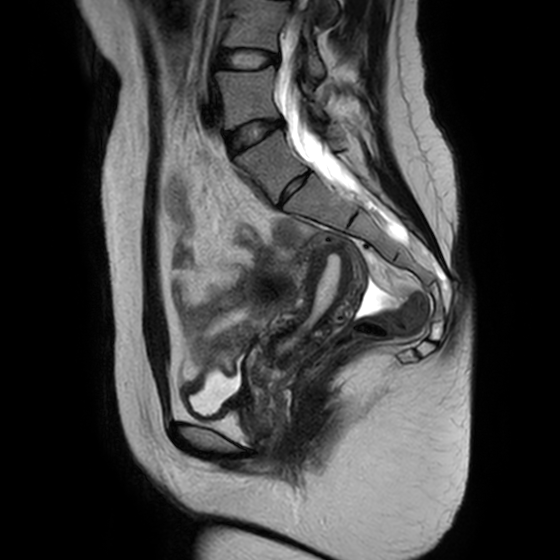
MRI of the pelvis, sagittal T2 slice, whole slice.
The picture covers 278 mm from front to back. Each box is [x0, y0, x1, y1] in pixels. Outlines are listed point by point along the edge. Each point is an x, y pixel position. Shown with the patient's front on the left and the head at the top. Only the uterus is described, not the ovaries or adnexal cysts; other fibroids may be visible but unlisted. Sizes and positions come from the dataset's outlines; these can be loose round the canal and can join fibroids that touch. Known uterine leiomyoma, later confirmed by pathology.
This image runs along the endocervical canal and up the endometrial canal. At least three fibroids are seen. Fibroid 1: 23 x 18 mm, low in the anterior body, near the isthmus, T2 hypointense to the myometrium. Fibroid 2: 3 x 3 mm, intramural, low in the posterior body, near the isthmus. Fibroid 3: 3 x 2 mm, intramural, at the fundus. Fibroid 1 is larger on neighboring slices.
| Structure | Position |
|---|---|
| whole uterus | box [244, 230, 367, 370] |
| endometrial and endocervical canal | outline 333,251 340,258 338,291 333,303 316,322 300,346 277,359 276,366 279,369 273,368 276,346 279,341 310,315 319,276 326,264 328,254 |
| fibroid 1 | box [250, 270, 294, 307] |
| fibroid 2 | box [337, 316, 342, 319] |
| fibroid 3 | box [326, 237, 331, 240] |